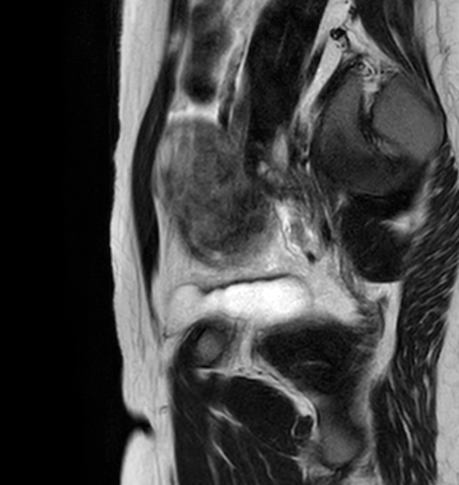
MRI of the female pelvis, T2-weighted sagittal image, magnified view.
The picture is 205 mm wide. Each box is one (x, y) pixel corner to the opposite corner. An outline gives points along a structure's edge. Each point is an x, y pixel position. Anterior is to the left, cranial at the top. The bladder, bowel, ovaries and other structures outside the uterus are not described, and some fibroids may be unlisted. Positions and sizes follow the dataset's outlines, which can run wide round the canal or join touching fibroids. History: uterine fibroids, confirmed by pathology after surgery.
The plane lies through the lateral part of the uterus. A 6.2 x 3.6 cm leiomyoma is seen. It is larger on neighboring slices.
The uterus is seen at box (154, 120) to (276, 263).
Leiomyoma: box (160, 130) to (267, 254).